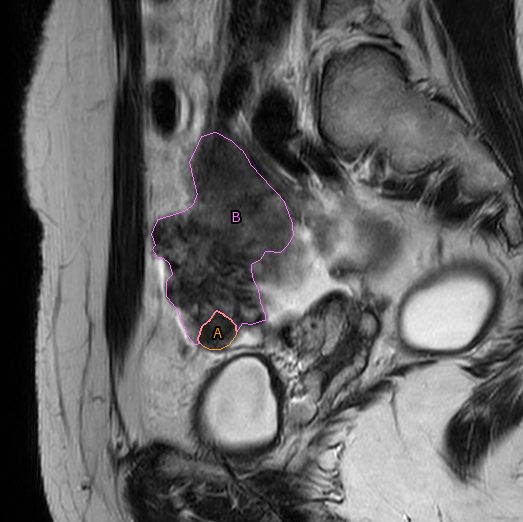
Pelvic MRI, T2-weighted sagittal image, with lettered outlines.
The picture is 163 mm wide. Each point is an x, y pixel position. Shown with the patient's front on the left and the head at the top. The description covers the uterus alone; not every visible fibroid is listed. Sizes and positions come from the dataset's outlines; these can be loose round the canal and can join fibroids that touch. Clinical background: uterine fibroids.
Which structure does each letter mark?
A: myoma
B: myometrium
Level: through the lateral part of the uterus. There is a 13 x 12 mm intramural/subserosal myoma at (218, 333). It is larger on neighboring slices.